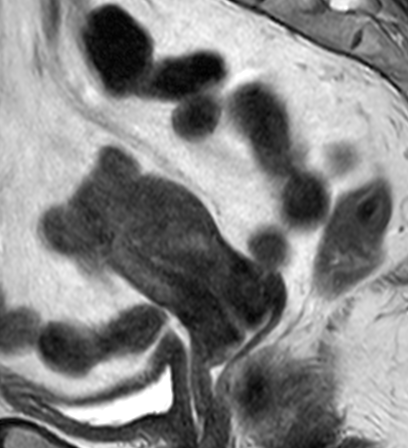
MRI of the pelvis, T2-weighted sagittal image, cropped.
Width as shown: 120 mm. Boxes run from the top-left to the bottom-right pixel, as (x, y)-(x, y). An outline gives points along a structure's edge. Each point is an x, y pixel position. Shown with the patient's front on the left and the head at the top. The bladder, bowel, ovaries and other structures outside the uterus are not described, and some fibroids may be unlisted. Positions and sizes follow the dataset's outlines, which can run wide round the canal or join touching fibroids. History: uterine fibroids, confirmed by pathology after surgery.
Level: through the endometrial and endocervical canals.
[{"name": "uterus with any fibroids", "at": "outline (144, 177) (177, 183) (198, 196) (224, 241) (267, 285) (267, 307) (259, 323) (218, 353) (185, 317) (117, 270) (101, 247) (107, 201) (122, 183)"}, {"name": "endometrial and endocervical canal", "at": "outline (152, 257) (172, 262) (203, 279) (219, 297) (228, 302) (246, 320) (247, 323) (246, 335) (244, 336) (241, 335) (229, 320) (219, 298) (203, 282) (195, 277) (188, 277) (183, 272) (175, 270) (172, 267) (154, 262)"}]